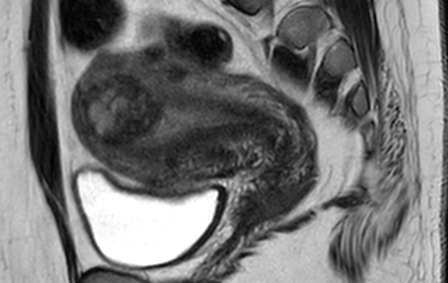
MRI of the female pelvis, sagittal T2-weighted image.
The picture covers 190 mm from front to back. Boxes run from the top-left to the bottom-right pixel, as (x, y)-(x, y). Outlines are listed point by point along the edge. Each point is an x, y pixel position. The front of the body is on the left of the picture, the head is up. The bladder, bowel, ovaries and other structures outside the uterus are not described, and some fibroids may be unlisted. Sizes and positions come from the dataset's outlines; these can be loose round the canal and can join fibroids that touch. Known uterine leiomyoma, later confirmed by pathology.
Findings: Level: through the body of the uterus and its endometrium. This slice shows at least five leiomyomas. Leiomyoma 1 at (123, 110): 3.6 x 3.1 cm, submucosal, in the posterior fundus, heterogeneous T2 signal. Leiomyoma 2 at (174, 71): 1.1 x 0.9 cm, intramural, in the posterior uterine body, T2 hypointense to the myometrium. Leiomyoma 3 at (153, 53): 1.0 x 0.9 cm, intramural/subserosal, high in the posterior body, near the fundus, T2 hypointense to the myometrium. Leiomyoma 4 at (294, 112): 7 x 6 mm, intramural/subserosal, low in the posterior body, near the isthmus. Leiomyoma 5 at (171, 160): 6 x 6 mm, intramural, high in the anterior body, near the fundus.
Impression: Multiple uterine leiomyomas, the largest 3.6 x 3.1 cm in this plane.